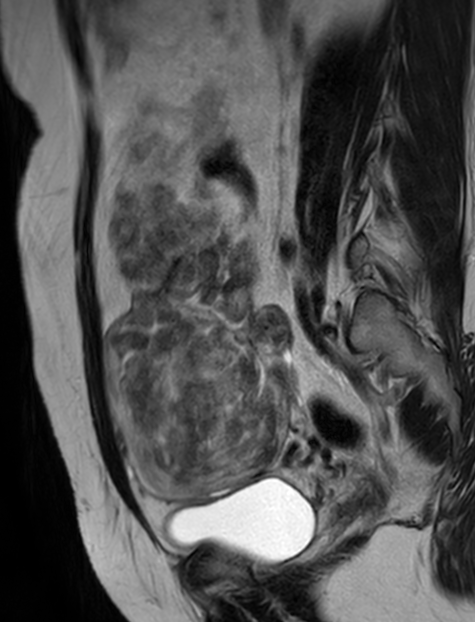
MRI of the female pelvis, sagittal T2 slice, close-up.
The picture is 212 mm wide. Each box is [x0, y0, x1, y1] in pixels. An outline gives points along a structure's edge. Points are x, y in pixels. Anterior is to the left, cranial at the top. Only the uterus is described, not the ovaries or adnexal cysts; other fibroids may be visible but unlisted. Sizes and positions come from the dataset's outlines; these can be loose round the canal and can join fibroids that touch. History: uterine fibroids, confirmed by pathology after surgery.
Level: through the lateral part of the uterus. A leiomyoma measures 149 x 89 mm. It is heterogeneous on T2, with areas of lower and higher signal.
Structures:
- Uterus with any fibroids: outline 366,477 372,477 379,488 387,494 382,507 368,509 358,515 353,520 354,521 350,523 331,524 332,509 346,500 360,486
- Leiomyoma: outline 119,179 166,183 181,203 216,199 233,238 249,236 254,241 256,280 249,307 269,302 279,306 292,332 295,388 287,403 280,449 250,480 211,498 156,496 138,481 116,443 103,345 108,326 131,307 107,237